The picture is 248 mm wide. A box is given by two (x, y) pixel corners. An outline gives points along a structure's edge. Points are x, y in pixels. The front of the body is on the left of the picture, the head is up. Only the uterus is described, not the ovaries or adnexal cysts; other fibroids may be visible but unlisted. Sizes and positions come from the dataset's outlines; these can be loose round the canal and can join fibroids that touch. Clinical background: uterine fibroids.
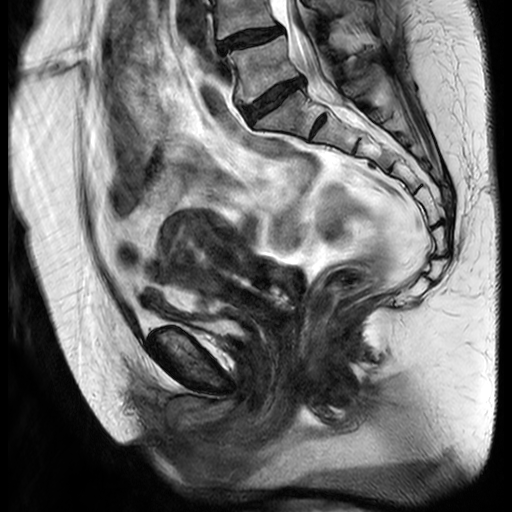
MRI of the pelvis, sagittal T2 slice, full field of view.
The slice passes through the endometrial and endocervical canals. Anteverted uterus. Size of the uterus in this plane: 7.8 x 4.6 cm, myomas included. There is a 1.3 x 1.1 cm submucosal myoma high in the anterior body, near the fundus at (184, 259). It is T2 isointense to the myometrium. There are nabothian cysts, up to 6 mm.